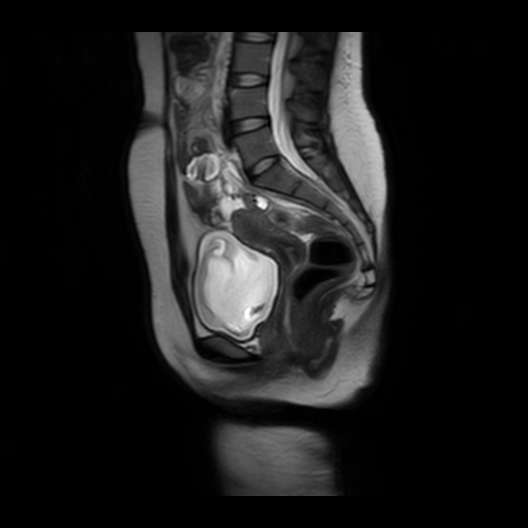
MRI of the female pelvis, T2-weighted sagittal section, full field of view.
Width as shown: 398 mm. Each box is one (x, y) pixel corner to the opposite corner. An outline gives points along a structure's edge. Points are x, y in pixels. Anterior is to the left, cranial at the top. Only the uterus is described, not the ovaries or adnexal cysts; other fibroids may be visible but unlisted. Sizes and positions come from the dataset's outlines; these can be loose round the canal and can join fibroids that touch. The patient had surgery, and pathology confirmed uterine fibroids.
The slice passes through the cervix and its canal but beside the endometrium. There is a 4 x 3 mm myoma.
The whole uterus lies at outline 253,209 262,211 272,224 295,235 303,243 298,264 286,276 283,276 283,268 270,252 246,243 236,234 234,213.
The endocervical canal is seen at outline 279,244 282,245 285,248 292,247 294,249 289,251 293,257 293,261 295,264 293,267 290,262 290,258 287,255 283,247.
The myoma lies at box (236, 214) to (239, 216).